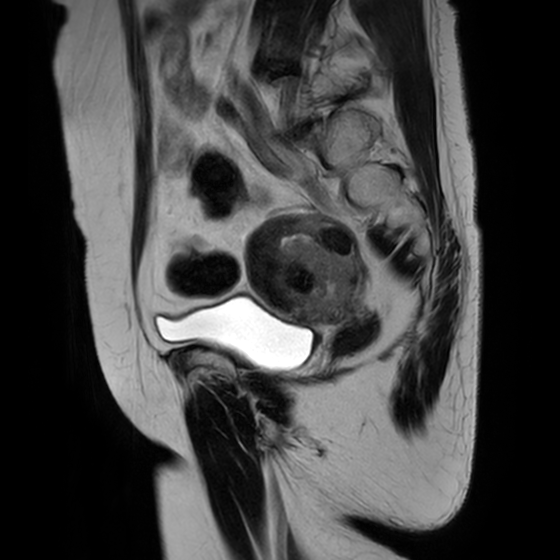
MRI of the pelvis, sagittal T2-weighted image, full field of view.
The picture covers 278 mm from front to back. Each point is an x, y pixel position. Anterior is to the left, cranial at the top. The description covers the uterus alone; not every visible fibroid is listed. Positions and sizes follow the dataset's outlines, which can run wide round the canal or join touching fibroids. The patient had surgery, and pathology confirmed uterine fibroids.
The slice passes through the uterine canal. This slice shows at least three fibroids. Fibroid 1: 18 x 14 mm, T2 hypointense to the myometrium. Fibroid 2: 19 x 12 mm, T2 hypointense to the myometrium. Fibroid 3: 4 x 4 mm.
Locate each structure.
The myometrium is seen at (352, 324).
The uterine canal lies at (328, 289).
Fibroid 1 is seen at (298, 277).
Fibroid 2 is seen at (333, 238).
Fibroid 3 lies at (353, 280).